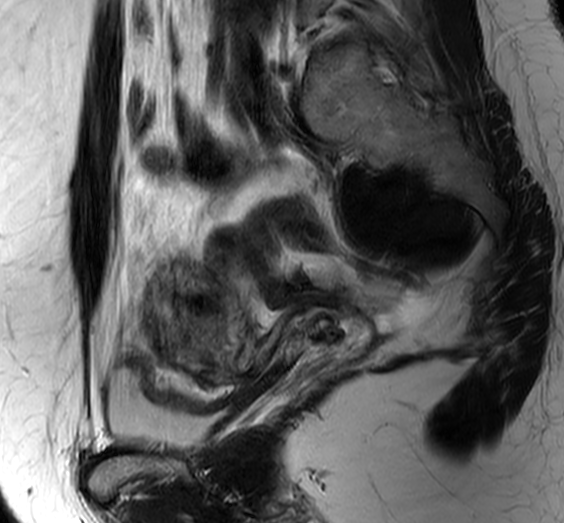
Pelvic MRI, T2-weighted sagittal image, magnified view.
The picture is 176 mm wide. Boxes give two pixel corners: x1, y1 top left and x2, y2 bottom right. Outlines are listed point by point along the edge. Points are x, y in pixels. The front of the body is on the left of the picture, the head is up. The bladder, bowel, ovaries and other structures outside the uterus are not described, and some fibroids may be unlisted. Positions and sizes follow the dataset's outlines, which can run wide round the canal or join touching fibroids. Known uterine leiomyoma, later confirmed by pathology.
Level: through the lateral part of the uterus. There is an 11 x 6 mm intramural fibroid at (200, 304). This slice cuts it off-center.